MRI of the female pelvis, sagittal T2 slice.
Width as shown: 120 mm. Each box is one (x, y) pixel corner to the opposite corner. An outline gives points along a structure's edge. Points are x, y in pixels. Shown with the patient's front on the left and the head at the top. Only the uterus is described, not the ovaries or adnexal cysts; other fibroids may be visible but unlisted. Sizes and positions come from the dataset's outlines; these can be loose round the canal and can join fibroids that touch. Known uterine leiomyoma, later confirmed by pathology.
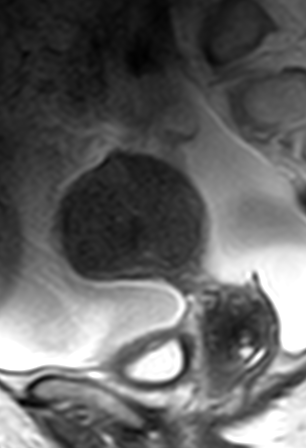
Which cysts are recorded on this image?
A 1.1 cm nabothian cyst is seen.
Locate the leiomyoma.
Box (59, 186) to (141, 271).
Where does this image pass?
This image runs through the lateral part of the uterus, away from the endometrium.
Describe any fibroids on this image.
A leiomyoma measures 3.7 x 3.4 cm. This slice cuts it off-center.
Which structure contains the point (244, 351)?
Nabothian cyst.